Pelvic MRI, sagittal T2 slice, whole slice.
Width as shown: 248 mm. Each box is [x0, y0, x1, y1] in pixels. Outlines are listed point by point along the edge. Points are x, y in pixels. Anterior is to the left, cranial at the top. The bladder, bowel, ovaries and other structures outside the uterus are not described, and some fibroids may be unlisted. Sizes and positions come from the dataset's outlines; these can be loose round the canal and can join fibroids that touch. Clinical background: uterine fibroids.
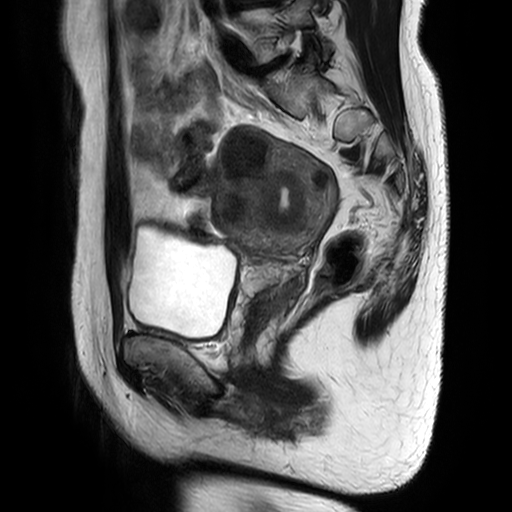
The slice passes through the body of the uterus and its endometrium. Three fibroids are recorded on this image. Fibroid 1: 2.7 x 2.5 cm, intramural, at the anterior fundus. Fibroid 2: 1.5 x 1.4 cm, intramural, in the anterior body. Fibroid 3: 9 x 8 mm, intramural, in the posterior fundus. All are hypointense to the myometrium on T2.
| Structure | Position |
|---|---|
| uterus (part 1) | box [212, 126, 336, 262] |
| uterus (part 2) | box [244, 279, 297, 319] |
| endometrium | box [279, 186, 289, 210] |
| fibroid 1 | box [221, 130, 268, 178] |
| fibroid 2 | box [222, 193, 248, 222] |
| fibroid 3 | box [312, 170, 327, 188] |